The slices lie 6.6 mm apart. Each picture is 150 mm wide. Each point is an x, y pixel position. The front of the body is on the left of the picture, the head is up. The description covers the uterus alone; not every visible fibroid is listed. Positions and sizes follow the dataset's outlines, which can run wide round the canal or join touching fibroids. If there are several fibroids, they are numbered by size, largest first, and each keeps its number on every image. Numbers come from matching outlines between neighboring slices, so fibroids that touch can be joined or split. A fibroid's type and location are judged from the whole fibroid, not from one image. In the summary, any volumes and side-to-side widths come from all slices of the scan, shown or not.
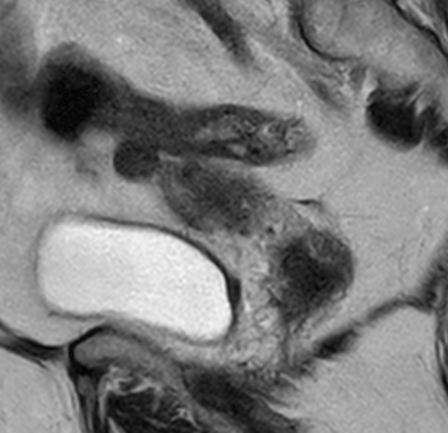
MRI of the female pelvis: 10 sagittal T2 slices, from the patient's right to left.
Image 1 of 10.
Level: through the myometrium, with the endometrium out of plane. At least one leiomyoma is seen. Leiomyoma 2 at (136, 159): 1.6 x 1.6 cm, subserosal, off the fundus, T2 hypointense to the myometrium.
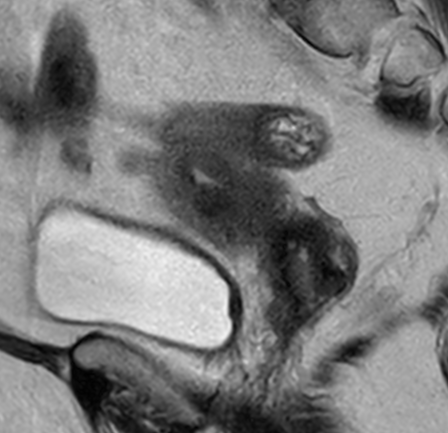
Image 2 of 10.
The plane lies through the endocervical canal and the edge of the endometrial canal. There are nabothian cysts, up to 5 mm.
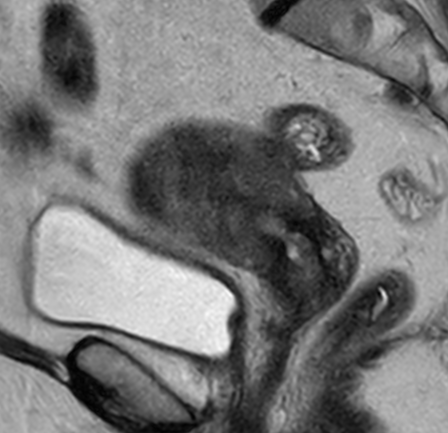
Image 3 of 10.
Level: through the endocervical canal, with the endometrium out of plane. At least one leiomyoma is seen. Leiomyoma 1 at (192, 182): 3.7 x 3.1 cm, in the left lateral uterine body, T2 isointense to the myometrium. There is a nabothian cyst of 5 mm.
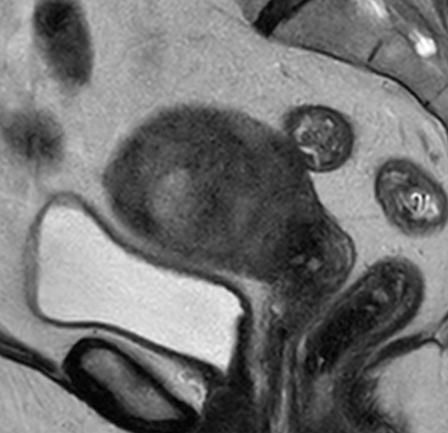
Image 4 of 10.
This image runs through the myometrium, with the endometrium out of plane. One leiomyoma is recorded on this image. Leiomyoma 1 at (198, 186): 5.0 x 4.5 cm, intramural/subserosal, in the left lateral body, T2 isointense to the myometrium. At least two nabothian cysts are seen, the largest 5 mm.
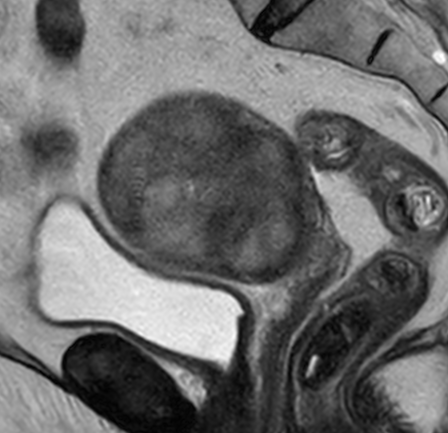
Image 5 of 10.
The plane lies through the left lateral part of the uterus, away from the endometrium. One leiomyoma is recorded on this image. Leiomyoma 1 at (198, 184): 7.0 x 5.5 cm, intramural/subserosal, in the left lateral body, T2 isointense to the myometrium.
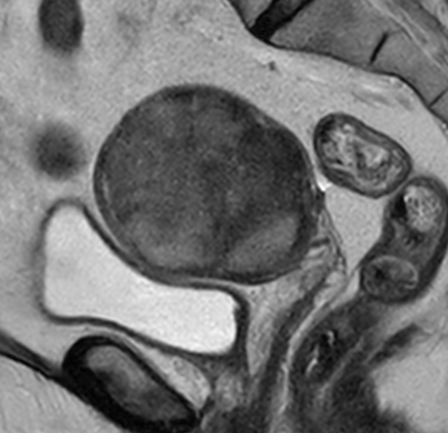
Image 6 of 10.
Level: through the left lateral part of the uterus, away from the endometrium. One leiomyoma is recorded on this image. Leiomyoma 1 at (202, 188): 7.0 x 6.2 cm, intramural/subserosal, in the left lateral body, T2 isointense to the myometrium.
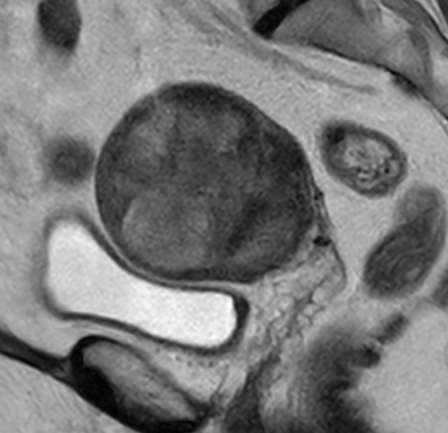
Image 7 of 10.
This image runs through the left lateral part of the uterus. At least one leiomyoma is seen. Leiomyoma 1 at (198, 186): 6.6 x 5.9 cm, intramural/subserosal, in the left lateral body.
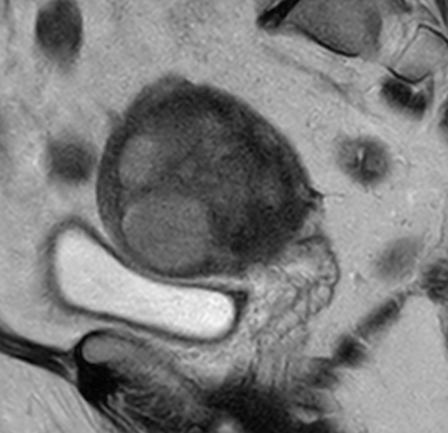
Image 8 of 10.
The slice passes through the left lateral part of the uterus, away from the endometrium. One leiomyoma is recorded on this image. Leiomyoma 1 at (198, 186): 6.0 x 5.8 cm, intramural/subserosal, in the left lateral uterine body.
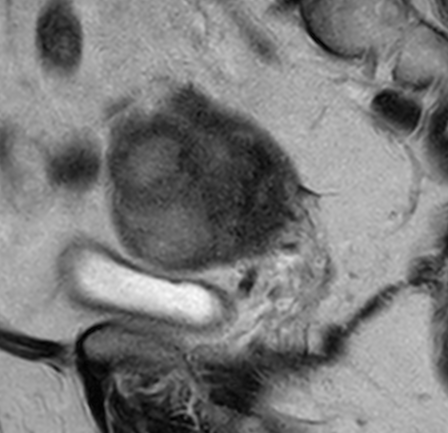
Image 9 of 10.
This image runs through the left lateral part of the uterus, away from the endometrium. At least one leiomyoma is seen. Leiomyoma 1 at (188, 191): 5.9 x 5.1 cm, intramural/subserosal, in the left lateral body.
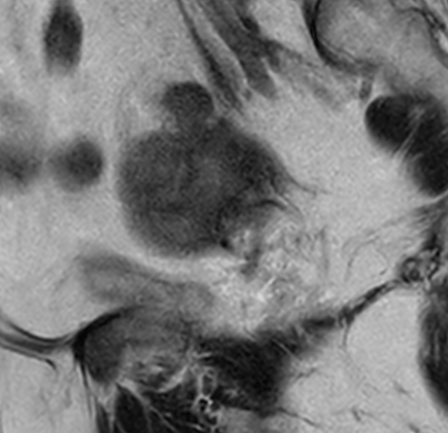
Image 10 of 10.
The slice passes through the left lateral part of the uterus. One leiomyoma is recorded on this image. Leiomyoma 1 at (187, 194): 3.6 x 3.1 cm, in the left lateral body, T2 isointense to the myometrium.
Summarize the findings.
- At least two leiomyomas are recorded.
- Leiomyoma 1, the largest (image 6): 7.0 x 6.2 x 5.3 cm, intramural/subserosal, in the left lateral body, T2 isointense to the myometrium.
- Leiomyoma 2 (image 1): 1.6 x 1.6 cm, subserosal, off the fundus, T2 hypointense to the myometrium.
- Total leiomyoma volume is about 112 mL.
- Nabothian cysts measure up to 5 mm.
- The diagnosis of leiomyoma was confirmed by pathology.